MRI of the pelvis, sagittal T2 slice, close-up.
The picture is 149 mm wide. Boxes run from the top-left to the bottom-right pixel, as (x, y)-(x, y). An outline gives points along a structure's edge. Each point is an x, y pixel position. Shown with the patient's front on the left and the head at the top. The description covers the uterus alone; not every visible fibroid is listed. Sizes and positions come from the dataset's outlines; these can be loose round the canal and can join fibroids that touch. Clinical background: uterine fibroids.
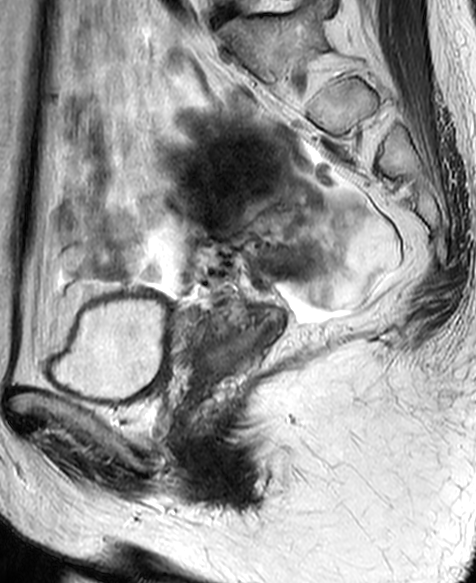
The plane lies through the lateral part of the uterus. There is a 31 x 25 mm myoma. It is larger on neighboring slices. It is T2 hypointense to the myometrium.